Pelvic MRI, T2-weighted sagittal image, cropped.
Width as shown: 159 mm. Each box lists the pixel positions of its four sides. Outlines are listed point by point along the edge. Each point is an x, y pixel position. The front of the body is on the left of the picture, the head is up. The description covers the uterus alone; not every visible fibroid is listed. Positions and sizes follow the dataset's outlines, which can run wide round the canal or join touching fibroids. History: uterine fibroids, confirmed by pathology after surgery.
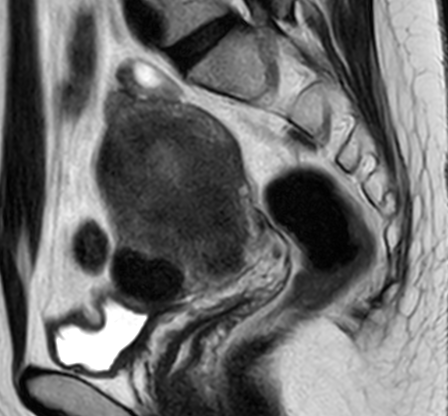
Level: through the endometrial canal. This slice shows at least two leiomyomas. Leiomyoma 1 at (147, 279): 27 x 19 mm, intramural/subserosal, in the anterior body just above the isthmus, T2 hypointense to the myometrium. Leiomyoma 2 at (222, 255): 18 x 18 mm, intramural/subserosal, T2 isointense to the myometrium. Leiomyoma 1 lies mostly within the myometrium and has a subserosal part.